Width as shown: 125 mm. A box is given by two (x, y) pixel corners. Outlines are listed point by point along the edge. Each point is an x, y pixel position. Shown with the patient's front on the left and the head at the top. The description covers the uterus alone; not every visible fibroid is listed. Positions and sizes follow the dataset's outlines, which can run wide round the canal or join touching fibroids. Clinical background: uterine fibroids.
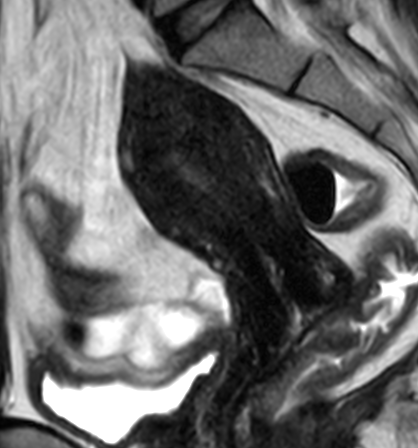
MRI of the female pelvis, sagittal T2 slice, cropped.
The plane lies along the endocervical canal and up the endometrial canal. The uterus is anteverted. Two leiomyomas are recorded on this image. Leiomyoma 1: 15 x 9 mm, intramural/subserosal, at the posterior fundus, T2 hypointense to the myometrium. Leiomyoma 2: 11 x 11 mm, at the anterior fundus. Leiomyoma 1 lies mostly within the myometrium and has a subserosal part.
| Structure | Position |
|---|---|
| uterus | outline (131, 62) (232, 101) (271, 146) (302, 223) (349, 269) (349, 290) (309, 309) (287, 345) (254, 342) (226, 277) (159, 232) (130, 193) (118, 159) |
| endometrium | outline (173, 155) (203, 171) (209, 178) (219, 204) (181, 174) |
| endocervical canal | outline (257, 252) (279, 271) (279, 274) (282, 279) (279, 289) (294, 304) (299, 312) (299, 317) (300, 319) (300, 330) (299, 334) (297, 334) (292, 324) (292, 319) (289, 315) (282, 300) (272, 286) (271, 271) |
| leiomyoma 1 | outline (196, 92) (206, 92) (229, 105) (229, 121) (204, 120) (188, 110) (186, 96) |
| leiomyoma 2 | box (133, 134)-(165, 163) |